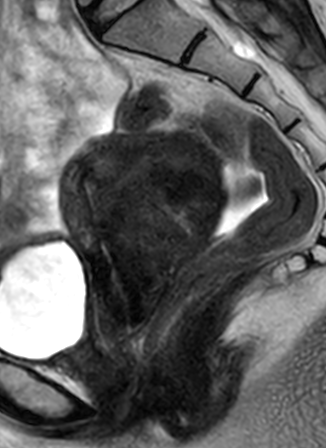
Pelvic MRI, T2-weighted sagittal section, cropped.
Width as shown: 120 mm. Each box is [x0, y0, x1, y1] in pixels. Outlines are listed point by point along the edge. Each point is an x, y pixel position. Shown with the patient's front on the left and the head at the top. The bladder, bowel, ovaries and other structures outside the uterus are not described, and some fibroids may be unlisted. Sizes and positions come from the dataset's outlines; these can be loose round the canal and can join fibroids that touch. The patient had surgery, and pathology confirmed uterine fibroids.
Level: through the uterine canal. There is a 54 x 44 mm myoma. It is heterogeneous on T2, with areas of lower and higher signal.
The uterus is seen at outline 172,130 198,130 216,149 226,178 226,211 211,240 172,278 140,328 107,347 96,331 90,263 61,221 60,176 92,135.
The uterine canal (part 1) lies at outline 103,244 113,263 115,279 124,292 125,301 112,278 112,263 106,256.
The uterine canal (part 2) lies at outline 87,188 87,189 90,193 90,197 91,198 91,203 92,204 92,209 92,206 91,205 91,200 90,199 90,195 87,192.
The myoma occupies outline 172,130 198,130 209,140 223,167 228,199 203,249 172,268 158,268 141,258 119,223 117,165 129,131.